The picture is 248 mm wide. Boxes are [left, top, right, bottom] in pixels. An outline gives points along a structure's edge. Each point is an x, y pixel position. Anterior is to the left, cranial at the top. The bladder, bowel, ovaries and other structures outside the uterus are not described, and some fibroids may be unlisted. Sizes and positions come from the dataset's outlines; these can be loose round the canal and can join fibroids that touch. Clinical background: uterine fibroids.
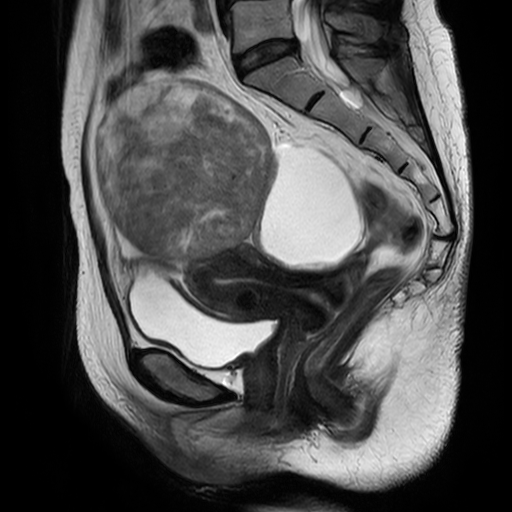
MRI of the female pelvis, sagittal T2-weighted image, full field of view.
The plane lies through the endometrial and endocervical canals. Anteverted uterus. An 11 x 10 mm fibroid is seen in the anterior uterine body. It is T2 hypointense to the myometrium.
Positions:
- Uterus with any fibroids: box [184, 242, 344, 330]
- Endometrial and endocervical canal: outline 214,278 253,278 258,281 267,282 283,288 318,288 321,289 327,296 334,310 334,314 332,317 329,316 315,303 293,291 276,288 254,281 234,280 225,283 214,283 212,281
- Fibroid: box [236, 289, 257, 309]